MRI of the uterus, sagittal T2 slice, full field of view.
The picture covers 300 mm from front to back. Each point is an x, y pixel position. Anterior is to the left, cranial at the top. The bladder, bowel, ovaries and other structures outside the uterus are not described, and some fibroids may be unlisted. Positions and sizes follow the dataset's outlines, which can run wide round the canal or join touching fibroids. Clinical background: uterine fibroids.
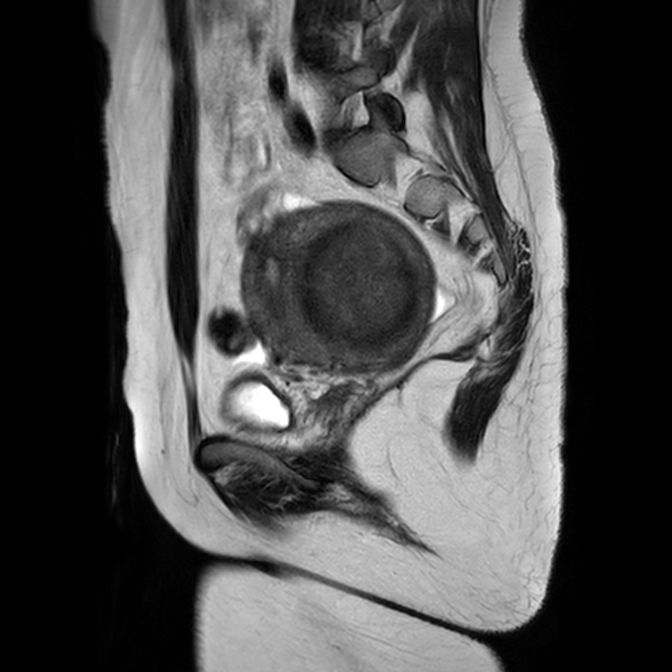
Level: through the body of the uterus and its endometrium. A 57 x 52 mm intramural fibroid is seen in the posterior uterine body.